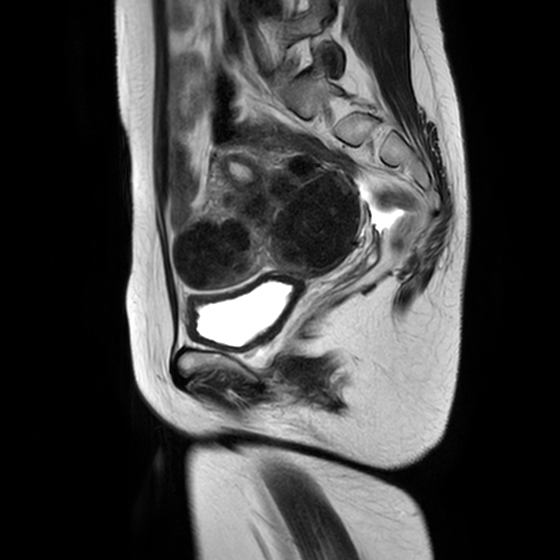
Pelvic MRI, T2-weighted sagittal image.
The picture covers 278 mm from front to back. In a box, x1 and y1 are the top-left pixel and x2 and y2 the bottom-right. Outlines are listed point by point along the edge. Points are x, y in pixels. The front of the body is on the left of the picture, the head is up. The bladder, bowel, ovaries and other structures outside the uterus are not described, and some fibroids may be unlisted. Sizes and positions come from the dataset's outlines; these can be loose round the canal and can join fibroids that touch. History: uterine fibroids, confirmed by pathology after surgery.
The plane lies through the body of the uterus and its endometrium. Four fibroids are recorded on this image. Fibroid 1 at (315, 229): 5.9 x 4.8 cm, intramural/subserosal. Fibroid 2 at (206, 256): 4.2 x 4.0 cm, high in the anterior body, near the fundus. Fibroid 3 at (254, 208): 1.3 x 0.9 cm, in the anterior body. Fibroid 4 at (228, 200): 1.0 x 0.8 cm, intramural. All are hypointense to the myometrium on T2. Fibroid 1 lies mostly within the myometrium and has a subserosal part. The distance from fibroid 1 to the endometrium is 7 mm.